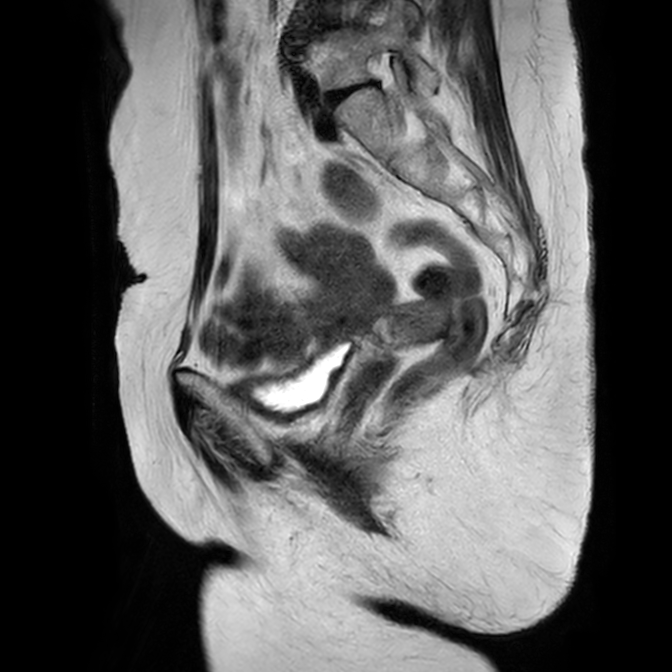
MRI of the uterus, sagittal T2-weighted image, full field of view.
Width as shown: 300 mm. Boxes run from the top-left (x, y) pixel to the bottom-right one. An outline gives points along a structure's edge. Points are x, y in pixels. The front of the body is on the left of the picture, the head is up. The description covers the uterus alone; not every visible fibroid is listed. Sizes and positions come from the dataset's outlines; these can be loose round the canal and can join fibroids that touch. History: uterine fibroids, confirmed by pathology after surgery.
Level: through the lateral part of the uterus, away from the endometrium.
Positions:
- Uterus with any fibroids: outline 439,300 450,302 453,320 446,334 396,351 398,370 367,400 339,389 387,311